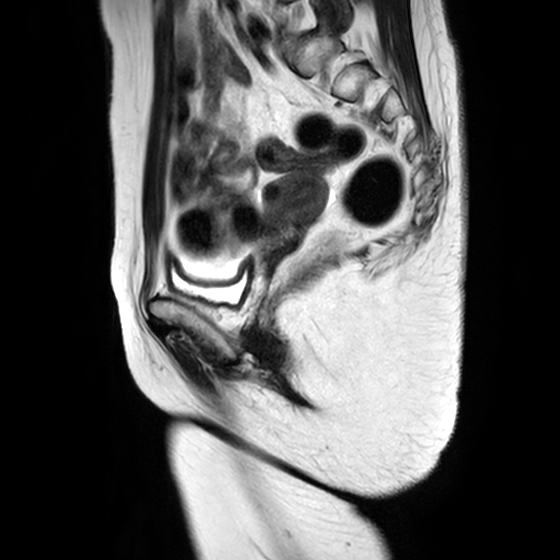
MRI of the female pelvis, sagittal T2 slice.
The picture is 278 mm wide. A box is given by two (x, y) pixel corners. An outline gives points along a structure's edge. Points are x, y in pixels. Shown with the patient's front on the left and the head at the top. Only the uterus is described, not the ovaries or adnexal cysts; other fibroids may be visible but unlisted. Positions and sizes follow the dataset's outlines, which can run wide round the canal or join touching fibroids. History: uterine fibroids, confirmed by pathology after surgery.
Findings: The plane lies through the edge of the endometrial canal. A 10 x 8 mm intramural/subserosal myoma is seen. It bulges the serosal contour. It is hypointense to the myometrium on T2.
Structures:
- Whole uterus: box (262, 173)-(327, 227)
- Endometrium: box (298, 193)-(305, 196)
- Myoma: box (262, 183)-(277, 199)
Impression: Intramural/subserosal uterine myoma, 10 x 8 mm in this plane.